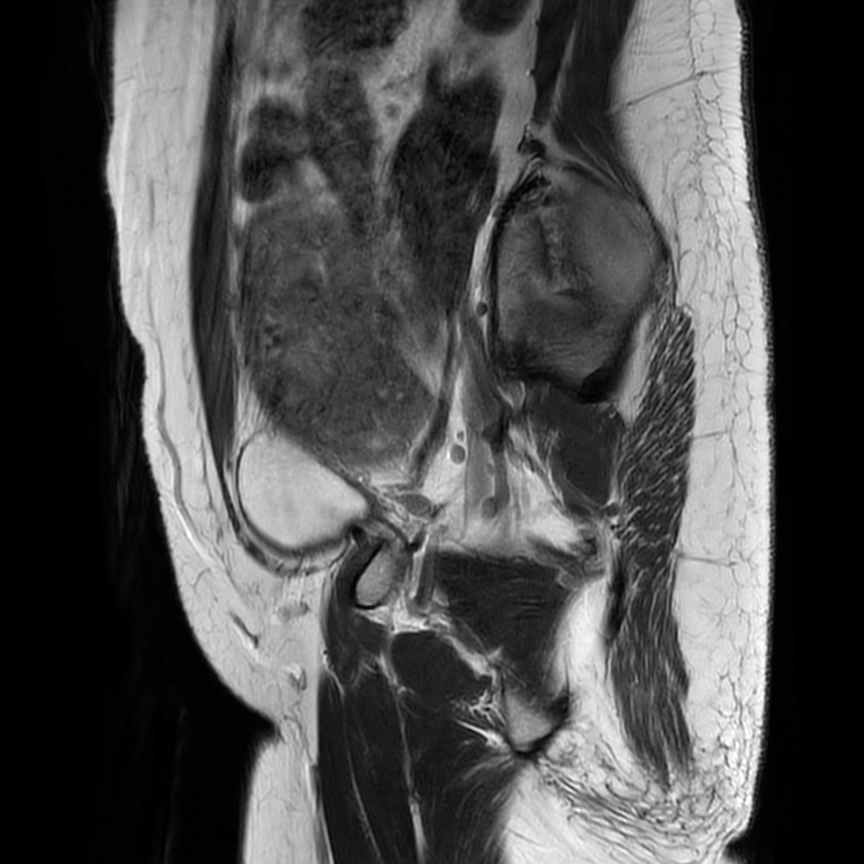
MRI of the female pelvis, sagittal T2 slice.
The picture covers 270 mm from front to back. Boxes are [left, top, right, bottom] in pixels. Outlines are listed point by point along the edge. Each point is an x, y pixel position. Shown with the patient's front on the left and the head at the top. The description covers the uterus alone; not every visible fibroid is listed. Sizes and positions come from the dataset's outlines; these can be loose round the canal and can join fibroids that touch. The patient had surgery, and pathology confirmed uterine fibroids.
The slice passes through the lateral part of the uterus, away from the endometrium.
Whole uterus: box [232, 200, 430, 469].